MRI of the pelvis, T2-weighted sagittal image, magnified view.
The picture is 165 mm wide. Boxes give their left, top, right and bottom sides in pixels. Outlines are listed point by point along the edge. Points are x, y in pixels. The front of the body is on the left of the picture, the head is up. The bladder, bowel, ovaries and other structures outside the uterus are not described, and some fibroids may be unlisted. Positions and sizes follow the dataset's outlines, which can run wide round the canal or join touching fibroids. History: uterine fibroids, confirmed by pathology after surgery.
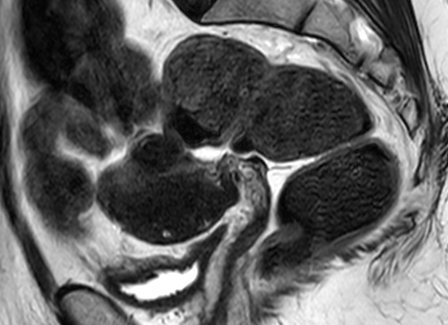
The plane lies through the lateral part of the uterus, away from the endometrium. There is a 1.8 x 1.4 cm intramural/subserosal myoma. It bulges the serosal contour. It is hypointense to the myometrium on T2.
On this image:
- Whole uterus: outline (154, 133) (180, 140) (188, 156) (217, 167) (239, 193) (203, 232) (169, 245) (147, 244) (119, 230) (96, 201) (99, 175) (121, 160) (135, 139)
- Myoma: outline (152, 137) (171, 139) (179, 148) (171, 167) (164, 172) (147, 172) (131, 158) (134, 150)